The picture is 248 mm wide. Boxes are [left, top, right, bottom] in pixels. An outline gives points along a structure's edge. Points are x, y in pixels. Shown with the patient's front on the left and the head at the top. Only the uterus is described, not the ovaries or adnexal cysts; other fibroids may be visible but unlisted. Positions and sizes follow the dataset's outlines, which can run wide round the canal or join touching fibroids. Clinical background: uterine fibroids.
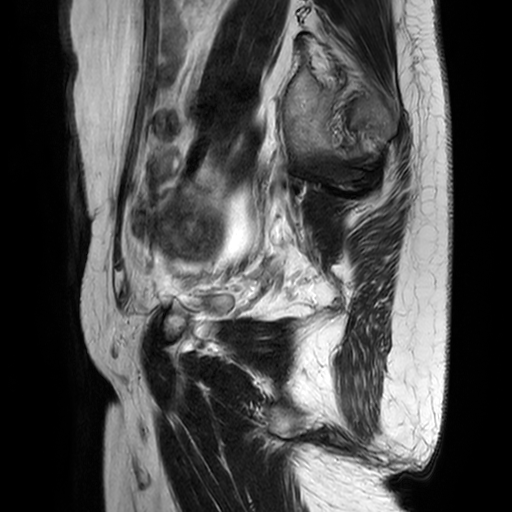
MRI of the uterus, T2-weighted sagittal image, full field of view.
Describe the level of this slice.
The plane lies through the lateral part of the uterus, away from the endometrium.
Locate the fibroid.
Box [158, 212, 208, 253].
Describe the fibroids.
There is a 26 x 22 mm fibroid at (188, 231). This slice cuts it off-center. It is T2 isointense to the myometrium.